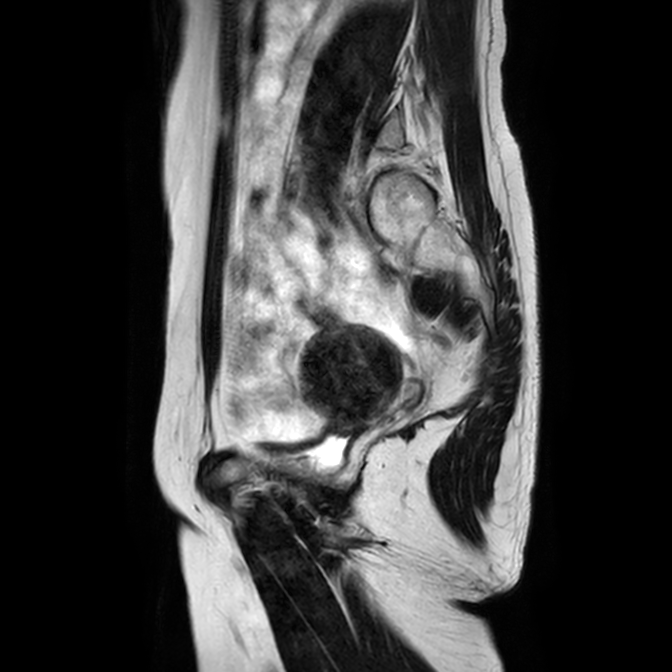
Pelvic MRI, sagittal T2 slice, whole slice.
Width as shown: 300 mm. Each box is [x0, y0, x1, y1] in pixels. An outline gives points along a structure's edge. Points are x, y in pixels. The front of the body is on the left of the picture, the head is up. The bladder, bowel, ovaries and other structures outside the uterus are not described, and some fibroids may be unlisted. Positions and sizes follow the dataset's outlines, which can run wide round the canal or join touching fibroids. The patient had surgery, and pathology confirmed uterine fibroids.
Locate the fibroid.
Box [307, 334, 396, 417].
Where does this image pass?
The plane lies through the lateral part of the uterus, away from the endometrium.
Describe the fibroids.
A 43 x 39 mm intramural/subserosal fibroid is seen. It bulges the serosal contour. It is hypointense to the myometrium on T2.